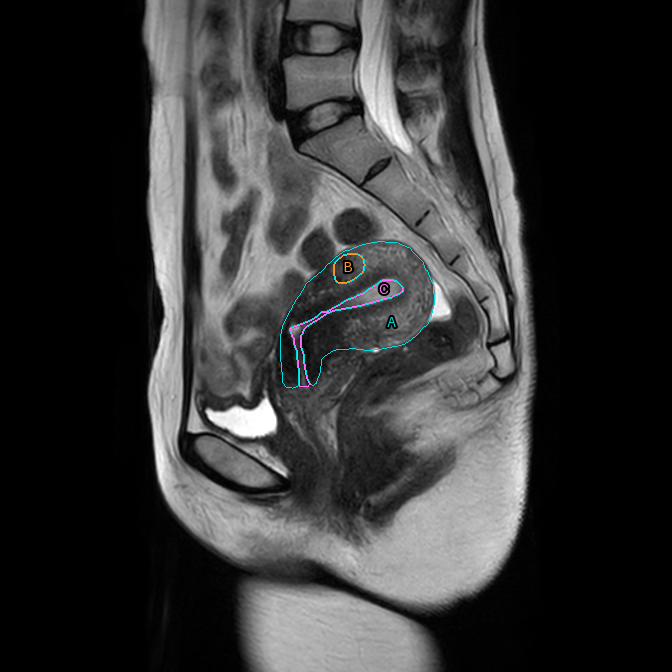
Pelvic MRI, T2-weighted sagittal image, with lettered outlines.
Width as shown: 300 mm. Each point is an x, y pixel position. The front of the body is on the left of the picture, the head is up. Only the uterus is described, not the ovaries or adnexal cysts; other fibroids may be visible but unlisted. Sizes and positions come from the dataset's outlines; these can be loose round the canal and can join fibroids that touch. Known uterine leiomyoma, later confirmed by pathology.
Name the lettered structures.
A: myometrium and cervical stroma
B: leiomyoma
C: endometrial and endocervical canal
The plane lies along the endocervical canal and up the endometrial canal. The uterus lies retroverted. A 16 x 12 mm intramural leiomyoma is seen in the anterior body at (348, 267). The distance from it to the endometrium is 7 mm. It is about isointense to the myometrium on T2. The endometrium is about 8 mm thick on this image.